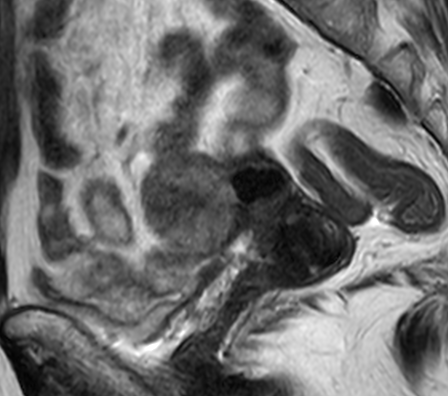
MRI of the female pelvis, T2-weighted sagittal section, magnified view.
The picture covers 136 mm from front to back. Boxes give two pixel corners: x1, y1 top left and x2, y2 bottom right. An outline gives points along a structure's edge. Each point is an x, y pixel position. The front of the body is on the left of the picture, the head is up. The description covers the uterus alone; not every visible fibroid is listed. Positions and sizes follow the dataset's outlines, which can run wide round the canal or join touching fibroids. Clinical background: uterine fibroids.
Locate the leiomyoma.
Box x1=232 y1=168 x2=284 y2=202.
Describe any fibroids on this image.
An intramural leiomyoma at (250, 183) measures 16 x 12 mm. It is T2 hypointense to the myometrium.
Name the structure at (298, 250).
Endocervical canal.
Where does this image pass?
The plane lies through the cervix and its canal but beside the endometrium.